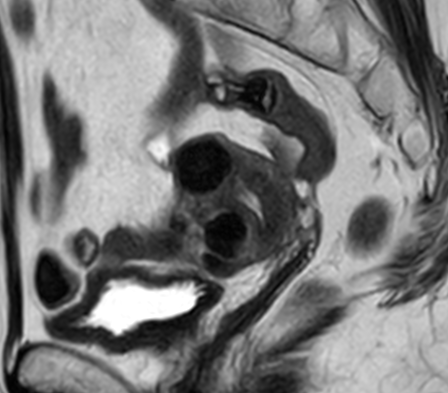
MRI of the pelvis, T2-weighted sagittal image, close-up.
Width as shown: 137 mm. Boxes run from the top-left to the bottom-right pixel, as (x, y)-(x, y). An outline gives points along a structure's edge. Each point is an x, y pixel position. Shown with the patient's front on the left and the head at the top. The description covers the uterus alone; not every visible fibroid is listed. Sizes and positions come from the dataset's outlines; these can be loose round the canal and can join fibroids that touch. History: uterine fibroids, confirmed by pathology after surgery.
Level: through the endometrial canal. At least four myomas are seen. Myoma 1: 20 x 19 mm, intramural/subserosal, T2 hypointense to the myometrium. Myoma 2: 15 x 14 mm, intramural, T2 hypointense to the myometrium. Myoma 3: 16 x 7 mm, intramural/subserosal, T2 hypointense to the myometrium. Myoma 4: 7 x 6 mm. Myoma 1 lies mostly within the myometrium and has a subserosal part.
Whole uterus: outline (214, 132) (279, 165) (293, 188) (297, 236) (235, 275) (204, 269) (168, 228) (176, 205) (171, 152).
The endometrium is seen at outline (238, 176) (259, 201) (259, 212) (264, 222) (262, 227) (256, 210) (235, 194).
Myoma 1: outline (204, 134) (212, 134) (230, 155) (230, 173) (214, 191) (194, 192) (176, 179) (171, 152) (191, 137).
Myoma 2 occupies outline (217, 214) (236, 215) (243, 222) (246, 235) (241, 253) (235, 256) (223, 256) (205, 243) (205, 223).
Myoma 3 is seen at box (202, 254)-(251, 276).
Myoma 4 is seen at box (169, 215)-(188, 233).